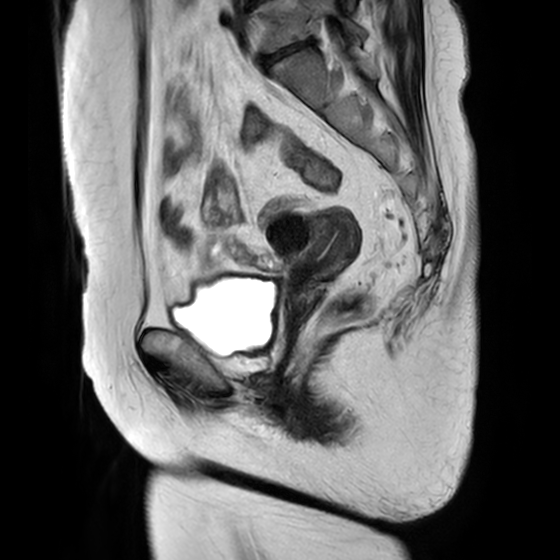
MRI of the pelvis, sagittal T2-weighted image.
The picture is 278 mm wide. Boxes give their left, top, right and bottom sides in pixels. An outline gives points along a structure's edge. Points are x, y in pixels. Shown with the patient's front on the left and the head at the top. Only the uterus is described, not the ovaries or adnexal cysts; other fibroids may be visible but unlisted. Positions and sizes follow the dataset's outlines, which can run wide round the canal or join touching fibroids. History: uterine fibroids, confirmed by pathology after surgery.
The plane lies through the body of the uterus and its endometrium. A fibroid in the anterior isthmus measures 23 x 22 mm. On T2 it is hypointense relative to the myometrium.
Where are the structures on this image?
Uterus: outline (334, 206) (349, 209) (357, 219) (361, 229) (357, 257) (331, 280) (306, 279) (291, 285) (289, 257) (271, 247) (266, 227) (285, 214) (303, 217).
Endometrial canal: outline (338, 229) (340, 230) (340, 232) (335, 238) (334, 241) (326, 252) (325, 255) (318, 261) (317, 261) (316, 260) (316, 258) (322, 253) (323, 250) (331, 239) (332, 236).
The fibroid occupies outline (289, 213) (301, 215) (307, 224) (307, 242) (297, 254) (277, 253) (265, 236) (269, 223).